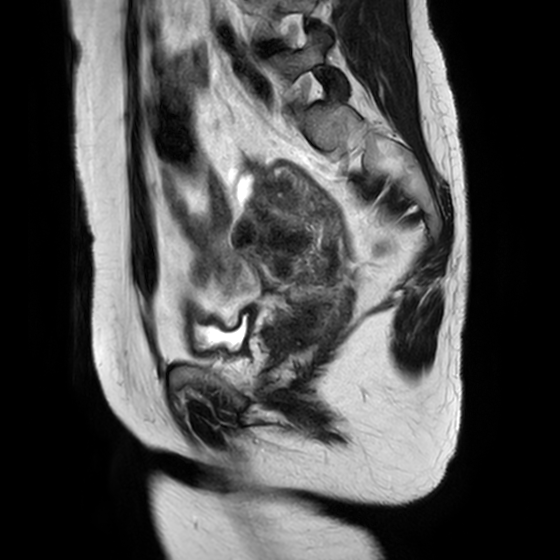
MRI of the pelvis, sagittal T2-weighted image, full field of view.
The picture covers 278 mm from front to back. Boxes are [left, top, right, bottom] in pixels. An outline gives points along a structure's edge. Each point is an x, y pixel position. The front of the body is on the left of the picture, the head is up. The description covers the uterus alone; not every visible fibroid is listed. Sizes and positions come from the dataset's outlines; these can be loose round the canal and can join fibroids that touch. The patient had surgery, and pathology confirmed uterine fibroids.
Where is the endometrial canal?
Box [278, 192, 283, 196].
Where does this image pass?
Level: through the myometrium, at the margin of the endometrial canal.
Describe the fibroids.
At least eight myomas are seen. Myoma 1 at (278, 240): 21 x 16 mm, intramural, in the anterior uterine body, T2 hypointense to the myometrium. Myoma 2 at (244, 235): 16 x 12 mm, intramural/subserosal, in the anterior body, T2 hypointense to the myometrium. Myoma 3 at (318, 203): 12 x 10 mm, intramural, in the posterior body just below the fundus, T2 isointense to the myometrium. Myoma 4 at (281, 264): 12 x 9 mm, intramural, in the anterior body, T2 hypointense to the myometrium. Myoma 5 at (264, 215): 10 x 8 mm, intramural, at the anterior fundus. Myoma 6 at (271, 185): 10 x 7 mm, intramural, at the fundus. Myoma 7 at (285, 177): 9 x 7 mm, intramural, at the posterior fundus. Myoma 8 at (261, 202): 7 x 6 mm, intramural, in the anterior fundus.